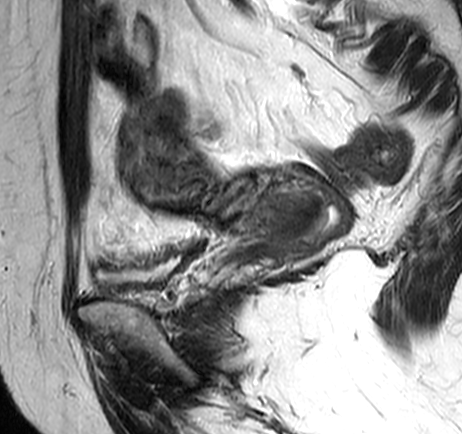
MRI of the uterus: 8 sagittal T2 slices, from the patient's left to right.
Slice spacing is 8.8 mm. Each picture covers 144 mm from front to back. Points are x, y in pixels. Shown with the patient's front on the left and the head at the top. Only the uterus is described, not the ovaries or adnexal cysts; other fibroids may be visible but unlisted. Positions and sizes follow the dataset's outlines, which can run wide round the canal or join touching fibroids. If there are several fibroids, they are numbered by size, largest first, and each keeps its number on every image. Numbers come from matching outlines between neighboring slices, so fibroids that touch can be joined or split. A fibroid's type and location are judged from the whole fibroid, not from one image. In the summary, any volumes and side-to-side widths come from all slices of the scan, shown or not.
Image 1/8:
The plane lies through the left lateral part of the uterus, away from the endometrium.
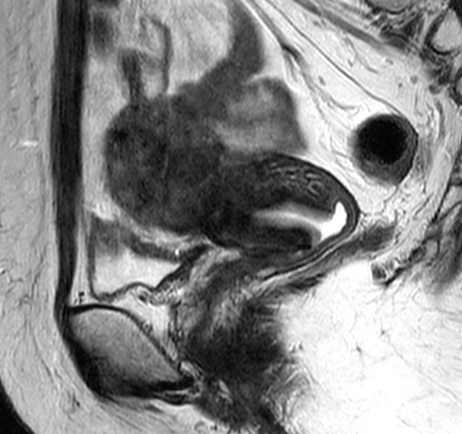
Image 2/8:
Level: through the endocervical canal, with the endometrium out of plane.
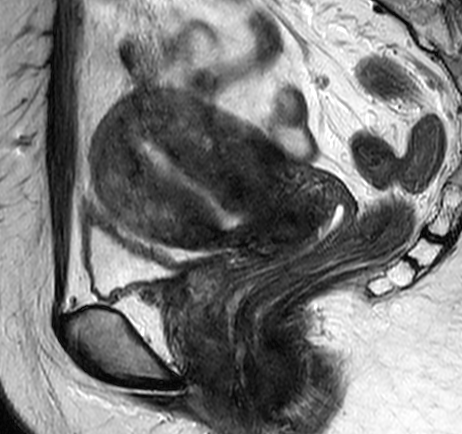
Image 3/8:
The slice passes through the endometrial canal.
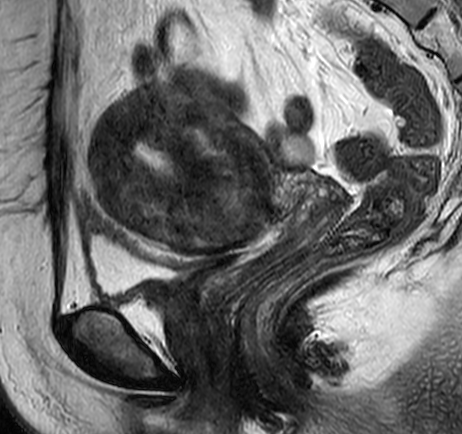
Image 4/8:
This image runs through the body of the uterus and its endometrium. There is a 31 x 27 mm fibroid in the right lateral uterine body.
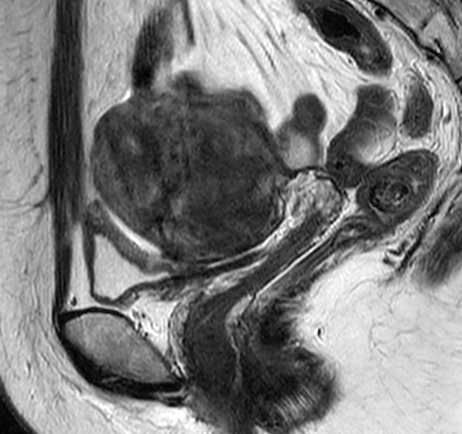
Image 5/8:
The plane lies through the edge of the endometrial canal. A 54 x 44 mm fibroid is seen in the right lateral uterine body.
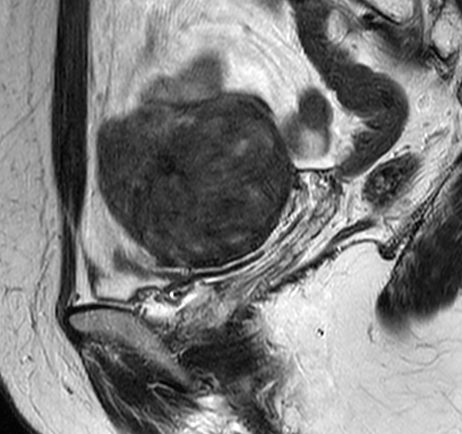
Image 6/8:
The plane lies through the right lateral part of the uterus, away from the endometrium. There is a 58 x 41 mm fibroid in the right lateral uterine body.
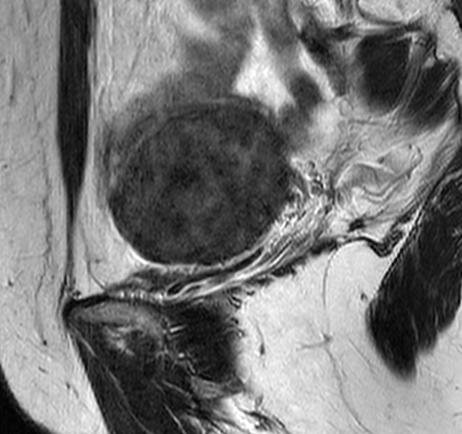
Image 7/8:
The slice passes through a fibroid, away from the endometrium. There is a 60 x 45 mm fibroid in the right lateral body.
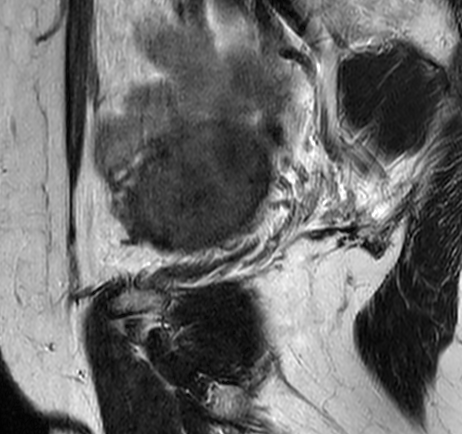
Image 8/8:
The plane lies through a fibroid, away from the endometrium. There is a 44 x 37 mm fibroid in the right lateral body.
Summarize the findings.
A single fibroid is recorded. The fibroid (image 7): 60 x 45 mm, in the right lateral body.